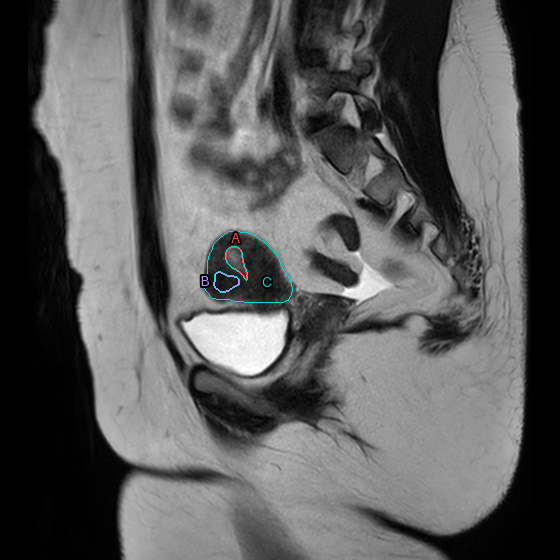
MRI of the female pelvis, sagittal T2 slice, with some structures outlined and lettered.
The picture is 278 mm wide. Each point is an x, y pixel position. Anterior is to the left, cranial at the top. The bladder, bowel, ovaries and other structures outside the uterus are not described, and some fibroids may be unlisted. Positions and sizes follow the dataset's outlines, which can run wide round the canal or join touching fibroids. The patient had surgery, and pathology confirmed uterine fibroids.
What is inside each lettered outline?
A: endometrial canal
B: fibroid
C: myometrium
This image runs through the endometrial canal. There is a 13 x 10 mm fibroid in the anterior body at (223, 283). On T2 it is hypointense relative to the myometrium.